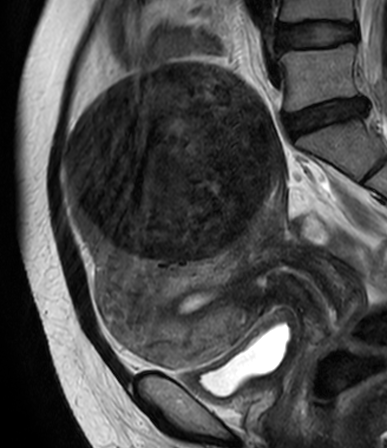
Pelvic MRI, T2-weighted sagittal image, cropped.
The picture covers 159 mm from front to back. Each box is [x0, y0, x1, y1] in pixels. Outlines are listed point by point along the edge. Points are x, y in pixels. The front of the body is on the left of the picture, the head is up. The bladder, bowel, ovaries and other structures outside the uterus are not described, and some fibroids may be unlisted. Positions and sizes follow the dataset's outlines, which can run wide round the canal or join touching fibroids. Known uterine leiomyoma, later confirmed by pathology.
The plane lies through the endometrial and endocervical canals. There is an 89 x 83 mm leiomyoma. On T2 it is hypointense relative to the myometrium.
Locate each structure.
The whole uterus is seen at box [66, 63, 357, 365].
The endometrial and endocervical canal occupies outline 280,266 300,269 307,273 314,280 323,293 326,301 336,317 338,321 336,329 330,332 319,301 305,282 294,273 283,269 274,270 267,275 264,286 261,286 258,283 257,281 258,276 262,276 268,269.
The endometrium is seen at box [178, 293, 216, 313].
The leiomyoma occupies box [66, 63, 282, 261].